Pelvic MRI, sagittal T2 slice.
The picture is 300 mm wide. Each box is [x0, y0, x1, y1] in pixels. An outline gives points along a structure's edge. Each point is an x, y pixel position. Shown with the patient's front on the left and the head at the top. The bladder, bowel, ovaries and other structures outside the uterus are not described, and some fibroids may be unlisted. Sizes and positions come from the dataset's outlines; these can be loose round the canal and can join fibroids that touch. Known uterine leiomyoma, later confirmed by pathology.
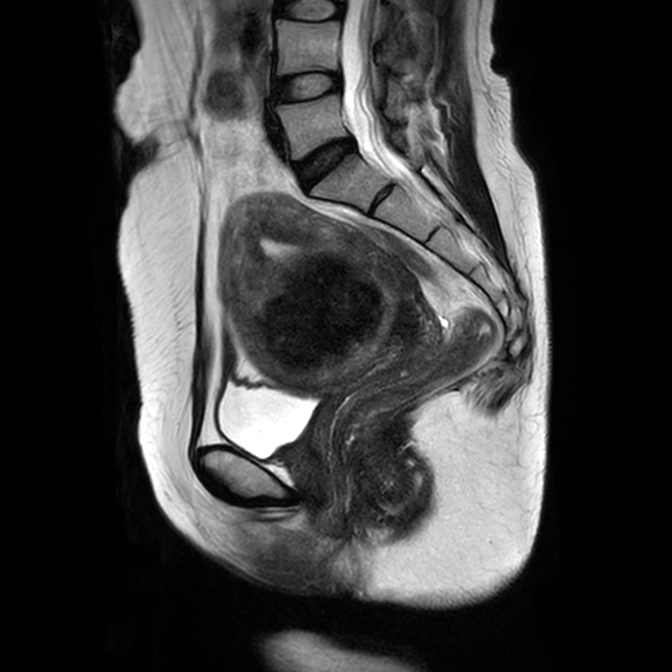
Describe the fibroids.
There is a 66 x 62 mm transmural (submucosal/subserosal) fibroid. It takes up nearly the full thickness of the myometrium, from endometrium to serosa. It is heterogeneous on T2, with areas of lower and higher signal.
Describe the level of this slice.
The plane lies through the endometrial canal.
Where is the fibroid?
Box [252, 245, 396, 385].
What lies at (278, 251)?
Endometrial canal.